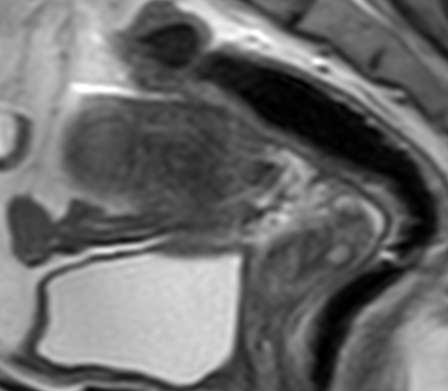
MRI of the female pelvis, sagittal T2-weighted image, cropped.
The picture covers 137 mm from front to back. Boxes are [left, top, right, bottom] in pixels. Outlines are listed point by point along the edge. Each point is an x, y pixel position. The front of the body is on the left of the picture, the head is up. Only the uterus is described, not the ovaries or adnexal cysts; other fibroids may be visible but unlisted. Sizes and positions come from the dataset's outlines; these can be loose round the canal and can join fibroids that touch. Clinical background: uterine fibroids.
The slice passes through the lateral part of the uterus. A fibroid measures 19 x 18 mm. This slice cuts it off-center. It is T2 isointense to the myometrium.
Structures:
- Whole uterus: box [66, 99, 260, 206]
- Fibroid: box [76, 121, 132, 176]